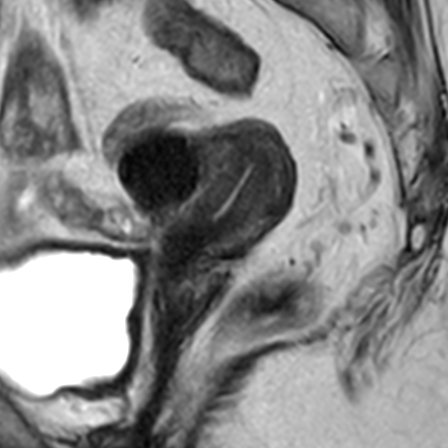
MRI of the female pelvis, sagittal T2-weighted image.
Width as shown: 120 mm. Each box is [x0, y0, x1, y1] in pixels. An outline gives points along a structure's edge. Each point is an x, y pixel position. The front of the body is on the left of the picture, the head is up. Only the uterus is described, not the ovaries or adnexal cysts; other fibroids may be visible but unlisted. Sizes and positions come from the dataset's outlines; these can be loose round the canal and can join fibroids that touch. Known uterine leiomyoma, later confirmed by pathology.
The slice passes through the endometrial canal. A 23 x 22 mm leiomyoma is seen in the anterior isthmus at (160, 173). On T2 it is hypointense relative to the myometrium.